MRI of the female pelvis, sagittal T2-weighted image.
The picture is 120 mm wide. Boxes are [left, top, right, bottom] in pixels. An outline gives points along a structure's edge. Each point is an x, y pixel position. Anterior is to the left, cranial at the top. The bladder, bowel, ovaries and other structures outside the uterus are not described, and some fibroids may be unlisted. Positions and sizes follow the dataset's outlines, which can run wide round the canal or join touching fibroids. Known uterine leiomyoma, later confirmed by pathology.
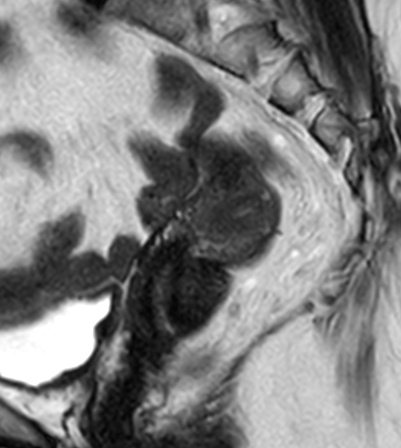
Findings: Level: through the endocervical canal and the edge of the endometrial canal. A 13 x 9 mm fibroid is seen at the anterior fundus at (226, 165).
Impression: Uterine fibroid, 13 x 9 mm in this plane.